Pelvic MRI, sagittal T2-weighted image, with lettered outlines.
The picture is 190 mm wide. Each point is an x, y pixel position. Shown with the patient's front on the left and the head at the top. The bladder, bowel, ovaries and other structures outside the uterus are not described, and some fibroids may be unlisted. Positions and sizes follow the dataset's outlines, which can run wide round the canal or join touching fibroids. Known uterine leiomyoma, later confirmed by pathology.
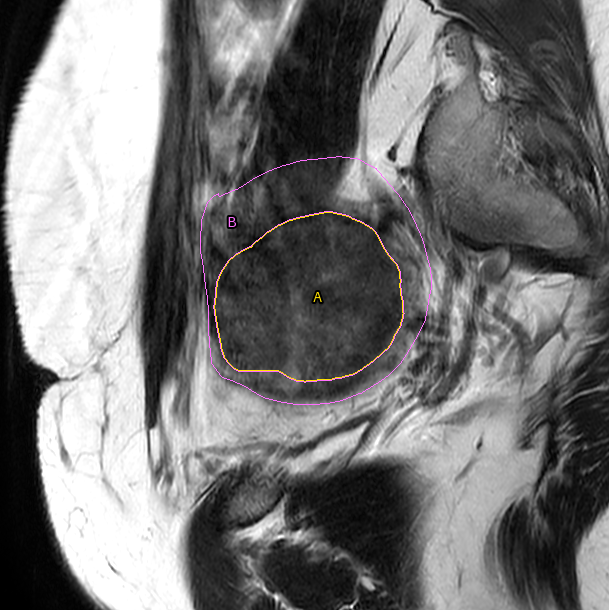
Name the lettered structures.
A: myoma
B: myometrium
This image runs through the lateral part of the uterus. There is a 62 x 54 mm myoma.